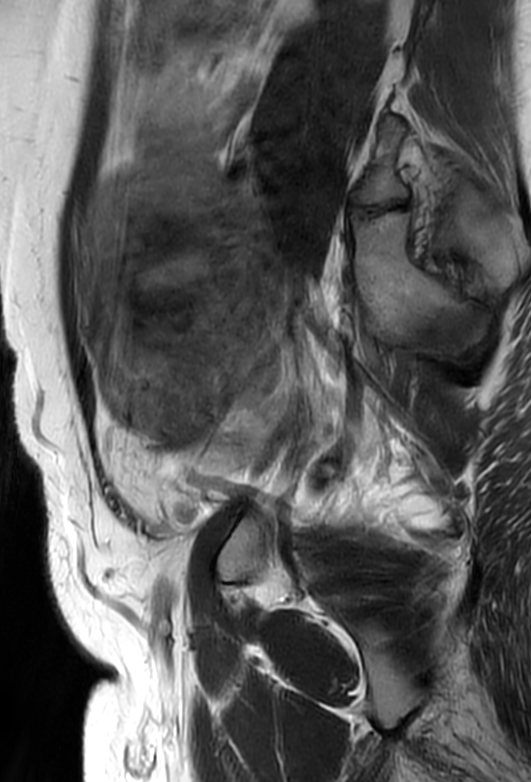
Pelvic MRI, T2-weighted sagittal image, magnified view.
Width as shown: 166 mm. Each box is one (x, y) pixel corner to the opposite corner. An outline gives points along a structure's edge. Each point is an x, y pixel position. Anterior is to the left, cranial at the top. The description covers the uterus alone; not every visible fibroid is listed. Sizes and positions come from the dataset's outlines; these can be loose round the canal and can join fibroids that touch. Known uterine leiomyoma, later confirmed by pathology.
Level: through the lateral part of the uterus. A 49 x 39 mm leiomyoma is seen. This slice cuts it off-center.
The uterus with any fibroids occupies box (78, 154) to (293, 439).
Leiomyoma: box (116, 212) to (246, 348).